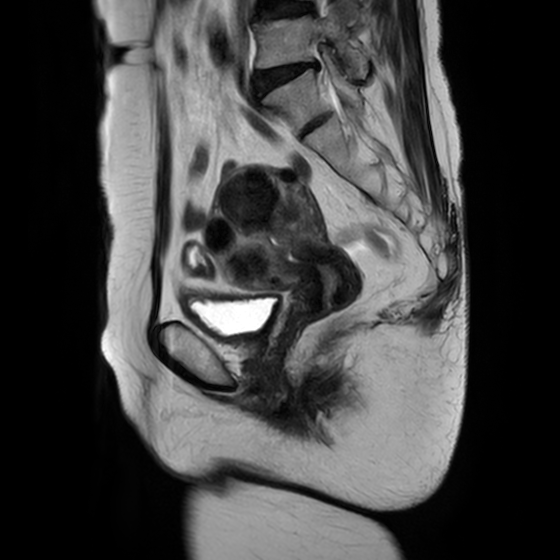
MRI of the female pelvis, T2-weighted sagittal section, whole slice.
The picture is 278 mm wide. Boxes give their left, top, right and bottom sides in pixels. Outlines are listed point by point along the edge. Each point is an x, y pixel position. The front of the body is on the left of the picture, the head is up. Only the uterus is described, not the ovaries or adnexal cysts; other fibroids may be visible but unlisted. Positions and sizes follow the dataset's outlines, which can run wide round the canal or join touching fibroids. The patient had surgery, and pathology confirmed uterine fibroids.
Level: through the endocervical canal and the edge of the endometrial canal. At least six fibroids are seen. Fibroid 1: 33 x 29 mm, intramural, T2 hypointense to the myometrium. Fibroid 2: 22 x 18 mm, in the anterior body, T2 hypointense to the myometrium. Fibroid 3: 19 x 16 mm, intramural/subserosal, in the anterior body, T2 hypointense to the myometrium. Fibroid 4: 10 x 9 mm, intramural, in the posterior body, T2 hypointense to the myometrium. Fibroid 5: 9 x 7 mm, intramural/subserosal, at the posterior fundus. Fibroid 6: 6 x 5 mm, intramural, at the anterior isthmus.
Whole uterus: box left=205, top=165, right=357, bottom=317.
The endocervical canal occupies outline (314, 263) (329, 266) (339, 275) (340, 278) (340, 282) (333, 293) (332, 306) (328, 309) (326, 309) (323, 304) (325, 288) (321, 272).
The canal at the isthmus lies at outline (288, 254) (290, 254) (297, 260) (304, 262) (294, 262) (291, 261) (287, 258) (287, 255).
Endometrial canal: outline (271, 235) (273, 237) (274, 240) (277, 243) (281, 245) (275, 244) (270, 239) (270, 236).
Fibroid 1 is seen at box left=219, top=167, right=276, bottom=232.
Fibroid 2 lies at box left=227, top=243, right=268, bottom=280.
Fibroid 3 is seen at box left=205, top=217, right=235, bottom=253.
Fibroid 4 is seen at box left=283, top=203, right=299, bottom=221.
Fibroid 5 occupies box left=280, top=168, right=295, bottom=180.
Fibroid 6 occupies box left=271, top=275, right=279, bottom=285.